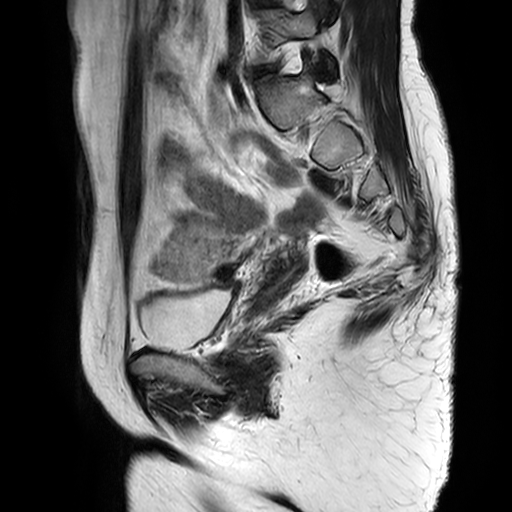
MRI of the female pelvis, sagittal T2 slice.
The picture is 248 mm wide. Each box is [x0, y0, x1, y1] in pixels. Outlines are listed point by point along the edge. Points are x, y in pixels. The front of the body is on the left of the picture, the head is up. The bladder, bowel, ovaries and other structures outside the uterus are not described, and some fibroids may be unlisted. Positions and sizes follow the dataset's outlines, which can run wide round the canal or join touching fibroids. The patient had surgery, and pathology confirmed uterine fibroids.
Level: through the lateral part of the uterus, away from the endometrium. A leiomyoma measures 15 x 9 mm. It is T2 hypointense to the myometrium.
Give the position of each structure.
The uterus lies at box [150, 227, 245, 282].
The leiomyoma occupies box [209, 262, 236, 282].